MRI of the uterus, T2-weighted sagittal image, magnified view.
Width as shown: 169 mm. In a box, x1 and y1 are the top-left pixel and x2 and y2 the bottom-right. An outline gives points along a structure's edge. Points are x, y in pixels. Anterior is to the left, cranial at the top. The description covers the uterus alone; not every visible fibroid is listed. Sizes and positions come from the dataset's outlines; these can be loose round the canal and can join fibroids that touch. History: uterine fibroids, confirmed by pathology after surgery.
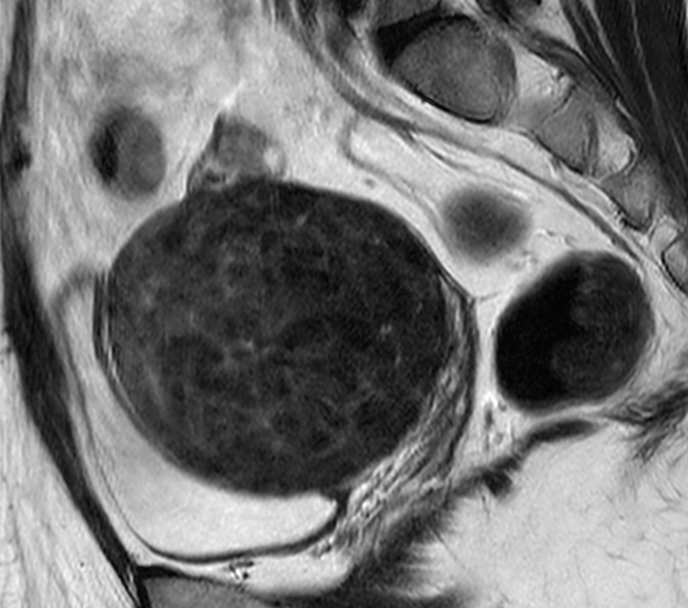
The slice passes through fibroid tissue at the edge of the uterus. A leiomyoma measures 8.6 x 7.8 cm. It is hypointense to the myometrium on T2.